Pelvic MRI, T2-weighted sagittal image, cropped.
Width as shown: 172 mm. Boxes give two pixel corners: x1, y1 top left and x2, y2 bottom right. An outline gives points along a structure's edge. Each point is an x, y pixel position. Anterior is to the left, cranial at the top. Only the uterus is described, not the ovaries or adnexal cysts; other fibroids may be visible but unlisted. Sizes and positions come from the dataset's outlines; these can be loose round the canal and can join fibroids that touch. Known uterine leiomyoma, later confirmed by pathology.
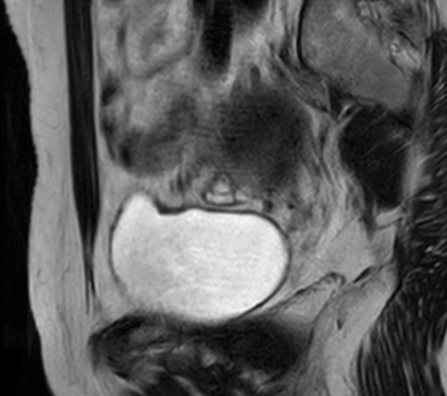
Level: through the lateral part of the uterus. A leiomyoma measures 31 x 27 mm. On T2 it is hypointense relative to the myometrium.
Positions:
- Uterus: box x1=208 y1=95 x2=308 y2=193
- Leiomyoma: box x1=227 y1=107 x2=296 y2=185